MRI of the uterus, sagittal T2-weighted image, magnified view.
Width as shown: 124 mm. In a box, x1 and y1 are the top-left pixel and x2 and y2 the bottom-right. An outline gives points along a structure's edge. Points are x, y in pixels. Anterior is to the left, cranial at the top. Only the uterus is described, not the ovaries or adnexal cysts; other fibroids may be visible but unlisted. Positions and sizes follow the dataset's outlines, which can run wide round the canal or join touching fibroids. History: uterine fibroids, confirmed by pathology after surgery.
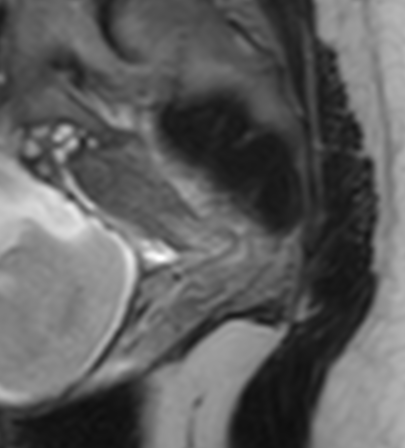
The plane lies through the lateral part of the uterus.
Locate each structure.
Uterus: outline 114,154 131,154 141,159 183,200 188,213 188,233 181,242 156,235 85,188 72,161 80,156 102,159.